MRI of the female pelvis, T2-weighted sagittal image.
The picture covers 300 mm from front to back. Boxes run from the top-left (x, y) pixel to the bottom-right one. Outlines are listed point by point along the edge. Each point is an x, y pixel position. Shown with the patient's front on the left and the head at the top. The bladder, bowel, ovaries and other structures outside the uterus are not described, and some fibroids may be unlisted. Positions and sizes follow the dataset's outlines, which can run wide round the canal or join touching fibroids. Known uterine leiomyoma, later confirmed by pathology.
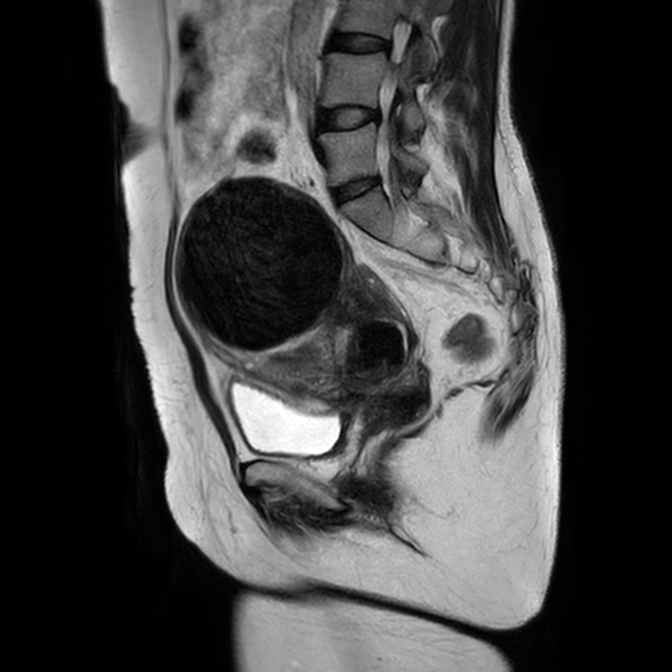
Level: through the myometrium, with the endometrium out of plane. At least two fibroids are seen. Fibroid 1: 78 x 76 mm, intramural/subserosal. Fibroid 2: 35 x 29 mm. Both are T2 hypointense to the myometrium. Fibroid 1 bulges the serosal contour.
Uterus: outline 251,175 273,178 319,202 346,237 354,260 368,265 395,297 413,327 413,357 426,366 431,390 426,415 412,421 396,409 331,406 318,396 299,396 245,374 195,331 177,298 179,233 201,195 219,182.
Fibroid 1 is seen at outline 243,179 276,184 306,198 331,222 344,259 331,302 313,326 257,349 226,343 199,327 182,309 175,284 177,240 194,206 220,185.
Fibroid 2 lies at outline 384,315 400,321 415,335 416,345 408,359 394,374 381,380 363,380 348,374 345,363 347,334 363,319.